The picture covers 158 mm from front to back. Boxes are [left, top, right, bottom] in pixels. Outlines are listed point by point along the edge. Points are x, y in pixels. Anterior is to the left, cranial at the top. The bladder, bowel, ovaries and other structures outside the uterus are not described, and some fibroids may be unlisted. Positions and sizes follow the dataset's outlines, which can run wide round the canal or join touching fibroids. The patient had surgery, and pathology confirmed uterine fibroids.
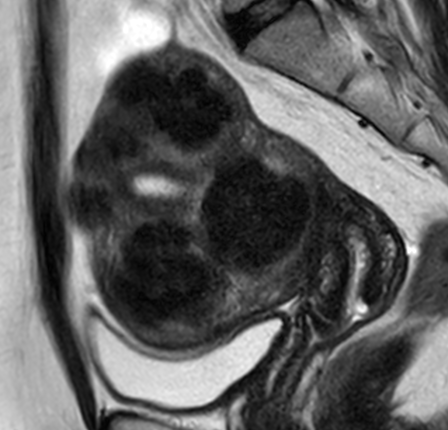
MRI of the female pelvis, T2-weighted sagittal section.
The slice passes along the endocervical canal and up the endometrial canal. Anteverted uterus. Five fibroids are recorded on this image. Fibroid 1: 4.0 x 3.9 cm. Fibroid 2: 4.3 x 3.8 cm, intramural, in the anterior uterine body. Fibroid 3: 4.1 x 3.1 cm, high in the posterior body, near the fundus. Fibroid 4: 2.4 x 1.6 cm, at the fundus. Fibroid 5: 1.8 x 1.8 cm, intramural/subserosal, in the anterior fundus. All are T2 hypointense to the myometrium. Fibroid 1 is larger on neighboring slices.
[{"name": "uterus with any fibroids", "at": "outline 166,47 218,65 261,125 296,142 391,221 406,253 392,296 337,334 322,337 298,294 190,350 153,347 114,318 94,284 91,235 68,215 75,155 118,73"}, {"name": "endocervical canal", "at": "outline 351,226 362,230 367,237 369,264 364,275 361,295 367,313 344,320 341,308 353,264 353,256 346,243 346,230"}, {"name": "endometrial canal", "at": "outline 136,172 162,172 180,180 186,193 180,197 152,197 131,191 127,183"}, {"name": "fibroid 1", "at": "outline 240,159 259,159 275,179 294,177 311,212 298,245 256,270 222,263 202,222 204,193"}, {"name": "fibroid 2", "at": "outline 160,218 172,230 190,230 186,250 226,275 219,311 195,322 143,325 113,292 111,281 124,268 121,243 145,221 156,225"}, {"name": "fibroid 3", "at": "outline 190,68 200,68 207,79 204,83 214,86 230,108 230,117 218,121 215,142 201,152 181,150 173,142 169,127 162,128 150,118 148,107 155,98 124,103 118,96 118,89 131,77 157,73 172,83"}, {"name": "fibroid 4", "at": "outline 103,121 127,128 139,142 138,153 134,157 121,155 114,164 97,153 90,167 83,169 76,164 75,155 91,125"}, {"name": "fibroid 5", "at": "outline 75,183 80,183 84,187 101,184 107,187 111,194 110,214 93,228 79,226 68,215 68,195 72,184"}]